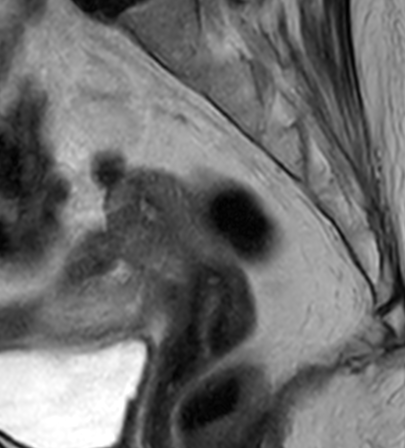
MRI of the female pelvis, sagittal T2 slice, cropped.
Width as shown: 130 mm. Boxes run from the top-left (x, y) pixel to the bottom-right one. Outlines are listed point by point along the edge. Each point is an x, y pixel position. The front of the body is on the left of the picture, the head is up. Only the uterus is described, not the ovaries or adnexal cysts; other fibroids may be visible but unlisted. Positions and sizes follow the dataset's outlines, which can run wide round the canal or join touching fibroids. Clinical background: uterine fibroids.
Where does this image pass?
Level: through the endocervical canal and the edge of the endometrial canal.
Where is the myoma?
Box (92, 153) to (125, 187).
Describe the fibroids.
A subserosal myoma off the fundus at (109, 168) measures 13 x 12 mm. It is mostly exophytic.